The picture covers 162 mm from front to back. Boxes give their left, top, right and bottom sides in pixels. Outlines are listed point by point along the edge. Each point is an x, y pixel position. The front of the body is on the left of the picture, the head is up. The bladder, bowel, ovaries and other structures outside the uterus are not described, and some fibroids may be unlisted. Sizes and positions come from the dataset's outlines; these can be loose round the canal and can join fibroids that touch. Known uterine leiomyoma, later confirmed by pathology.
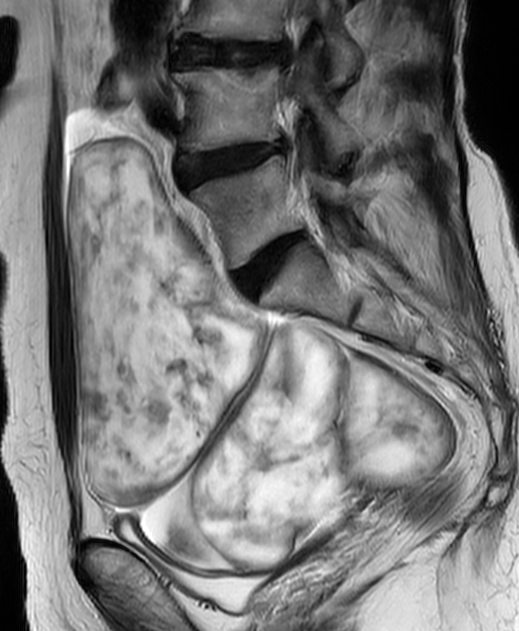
Pelvic MRI, sagittal T2-weighted image, magnified view.
The slice passes through a fibroid, away from the endometrium. A myoma measures 15.2 x 9.7 cm. It is heterogeneous on T2, with areas of lower and higher signal.